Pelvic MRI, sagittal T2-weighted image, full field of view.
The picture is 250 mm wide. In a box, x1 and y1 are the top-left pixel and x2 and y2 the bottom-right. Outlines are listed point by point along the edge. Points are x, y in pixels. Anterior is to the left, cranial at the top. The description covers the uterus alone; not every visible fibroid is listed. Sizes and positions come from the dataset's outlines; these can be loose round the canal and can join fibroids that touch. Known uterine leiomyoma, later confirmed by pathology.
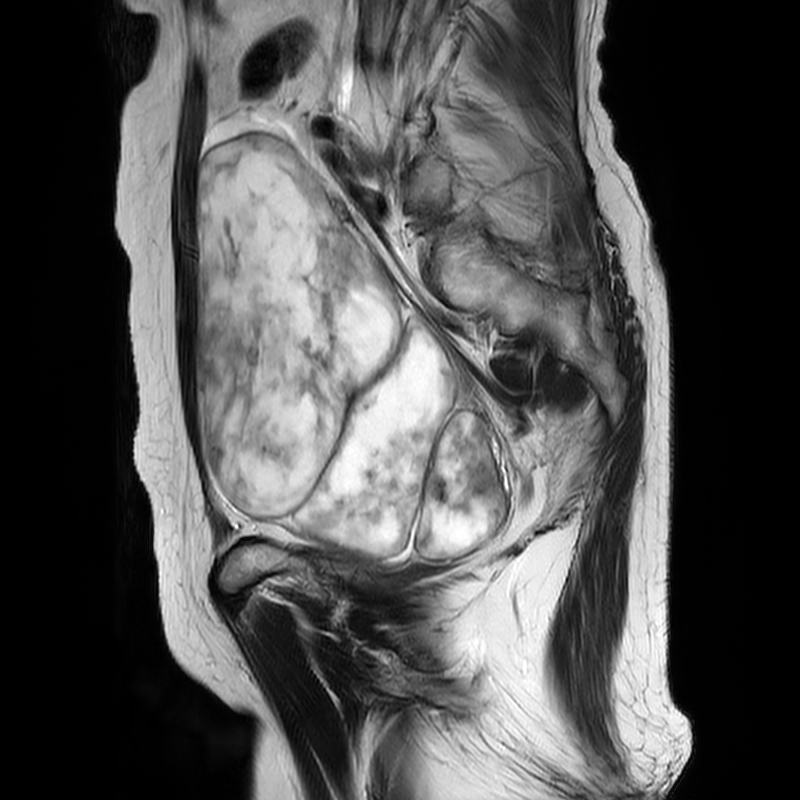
This image runs through fibroid tissue at the edge of the uterus. There is a 15.9 x 8.5 cm myoma. It has heterogeneous T2 signal.